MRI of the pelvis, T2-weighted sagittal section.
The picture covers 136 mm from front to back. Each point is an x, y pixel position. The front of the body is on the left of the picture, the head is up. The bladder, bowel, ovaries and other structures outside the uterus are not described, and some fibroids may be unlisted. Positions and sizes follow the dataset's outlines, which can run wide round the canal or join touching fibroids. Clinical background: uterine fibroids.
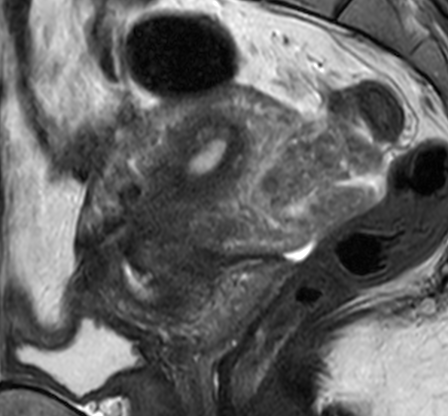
The plane lies through the body of the uterus and its endometrium. A 42 x 32 mm leiomyoma is seen in the posterior fundus. There is a nabothian cyst of 4 mm.
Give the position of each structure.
The myometrium is seen at (212, 252).
The endometrial canal (part 1) is seen at (203, 159).
Endometrial canal (part 2): (145, 290).
The leiomyoma lies at (325, 170).
Nabothian cyst: (145, 279).